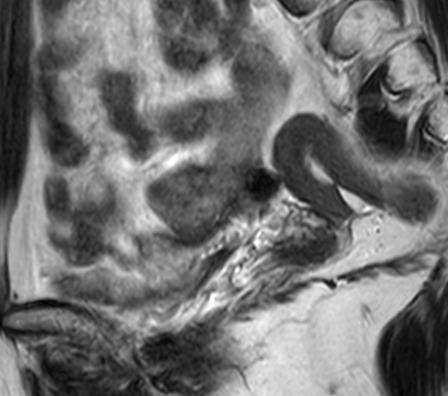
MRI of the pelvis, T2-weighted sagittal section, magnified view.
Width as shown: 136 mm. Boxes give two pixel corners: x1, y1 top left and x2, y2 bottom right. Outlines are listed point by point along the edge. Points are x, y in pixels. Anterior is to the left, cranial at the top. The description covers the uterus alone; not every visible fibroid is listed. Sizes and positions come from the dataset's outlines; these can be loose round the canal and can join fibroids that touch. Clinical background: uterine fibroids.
The slice passes through the lateral part of the uterus, away from the endometrium. This slice shows at least two fibroids. Fibroid 1: 1.1 x 1.1 cm, T2 hypointense to the myometrium. Fibroid 2: 7 x 5 mm, intramural/subserosal.
The uterus is seen at box x1=144 y1=161 x2=280 y2=234.
Fibroid 1 occupies box x1=248 y1=168 x2=280 y2=200.
Fibroid 2 lies at box x1=144 y1=181 x2=164 y2=197.